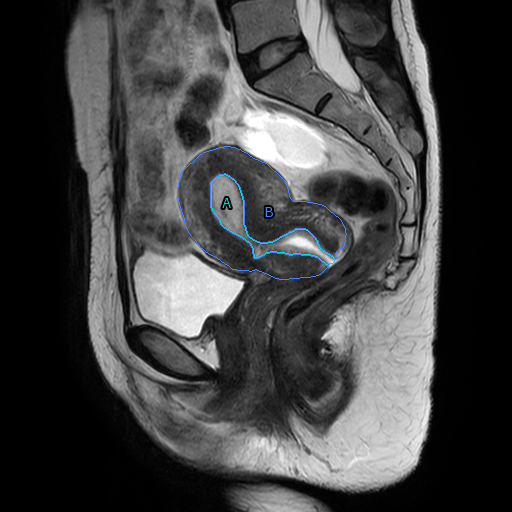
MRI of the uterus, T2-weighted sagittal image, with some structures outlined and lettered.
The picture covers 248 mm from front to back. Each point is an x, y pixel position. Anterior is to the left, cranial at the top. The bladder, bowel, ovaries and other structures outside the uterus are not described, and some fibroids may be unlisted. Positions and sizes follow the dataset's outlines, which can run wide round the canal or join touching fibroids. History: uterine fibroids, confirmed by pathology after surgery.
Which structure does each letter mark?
A: endometrial and endocervical canal
B: myometrium and cervical stroma
Level: along the endocervical canal and up the endometrial canal. Size of the uterus in this plane: 87 x 54 mm. Endometrial thickness is about 12 mm here. A 5 mm nabothian cyst is seen.